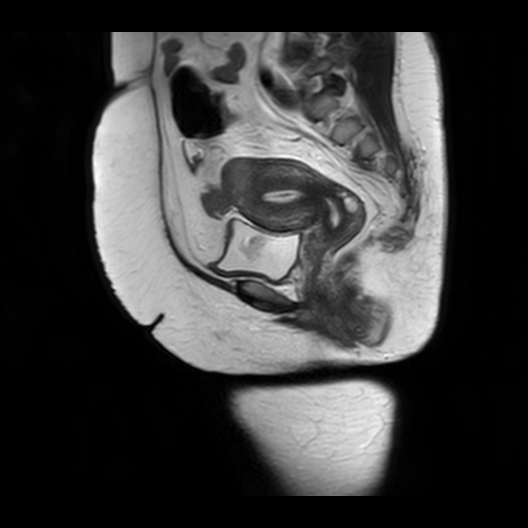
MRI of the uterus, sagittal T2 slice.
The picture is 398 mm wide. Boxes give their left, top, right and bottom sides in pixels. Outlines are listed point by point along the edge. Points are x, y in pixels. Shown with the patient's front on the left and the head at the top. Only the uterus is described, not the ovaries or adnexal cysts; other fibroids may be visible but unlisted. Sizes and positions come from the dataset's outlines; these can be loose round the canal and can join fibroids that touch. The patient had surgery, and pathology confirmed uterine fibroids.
The plane lies through the endometrial and endocervical canals. Anteverted uterus. A 26 x 23 mm intramural fibroid is seen in the posterior fundus. Endometrial thickness is about 7 mm here. There are nabothian cysts, up to 13 mm.
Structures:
- Whole uterus: box left=222, top=158, right=360, bottom=235
- Endometrium: box left=259, top=190, right=305, bottom=203
- Endocervical canal: box left=325, top=197, right=341, bottom=227
- Fibroid: box left=225, top=160, right=255, bottom=189
- Nabothian cyst 1: box left=343, top=197, right=356, bottom=213
- Nabothian cyst 2: box left=337, top=192, right=346, bottom=196